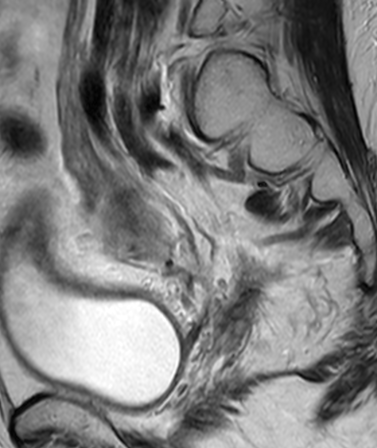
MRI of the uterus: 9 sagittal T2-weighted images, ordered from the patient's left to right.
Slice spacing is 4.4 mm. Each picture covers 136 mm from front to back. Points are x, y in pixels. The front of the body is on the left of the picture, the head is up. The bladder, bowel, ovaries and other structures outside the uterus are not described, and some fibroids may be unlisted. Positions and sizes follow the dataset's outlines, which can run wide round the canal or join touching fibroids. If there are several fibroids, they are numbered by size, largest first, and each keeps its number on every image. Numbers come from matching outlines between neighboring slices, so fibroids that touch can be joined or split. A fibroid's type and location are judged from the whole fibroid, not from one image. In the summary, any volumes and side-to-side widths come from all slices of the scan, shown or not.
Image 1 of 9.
The plane lies through the left lateral part of the uterus.
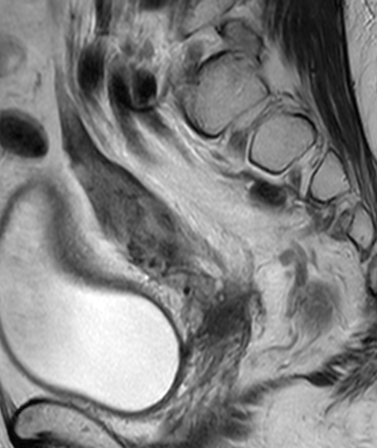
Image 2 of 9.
The plane lies through the left lateral part of the uterus.
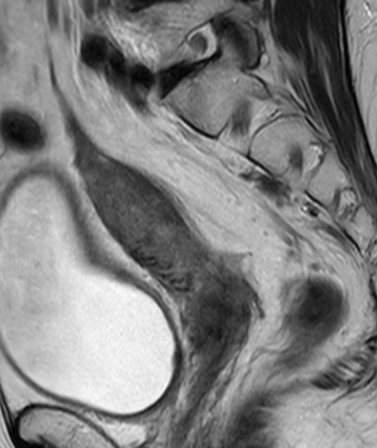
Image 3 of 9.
Level: through the left lateral part of the uterus.
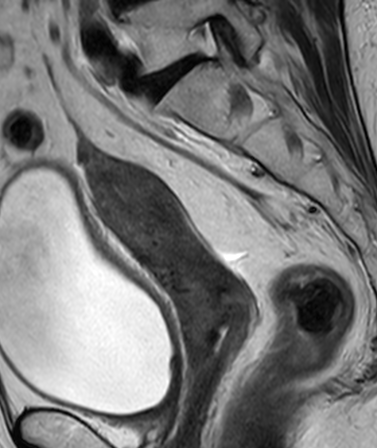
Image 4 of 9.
Level: through the edge of the endometrial canal.
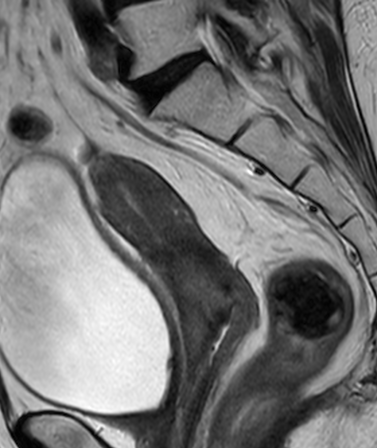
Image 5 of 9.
The slice passes through the body of the uterus and its endometrium.
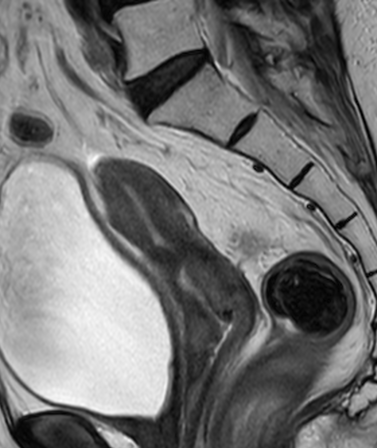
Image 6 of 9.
This image runs through the endometrial and endocervical canals. One fibroid is recorded on this image. Fibroid 2 at (186, 230): 11 x 6 mm, intramural, in the posterior body just above the isthmus.
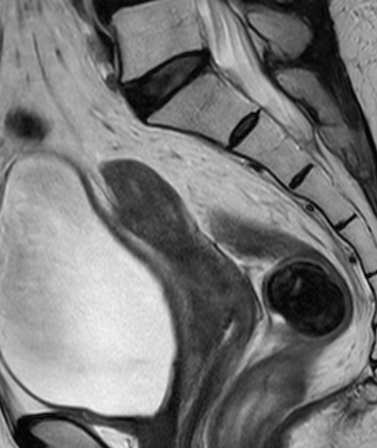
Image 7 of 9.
The plane lies through the edge of the endometrial canal. At least one fibroid is seen. Fibroid 1 at (151, 214): 20 x 15 mm, intramural, T2 isointense to the myometrium.
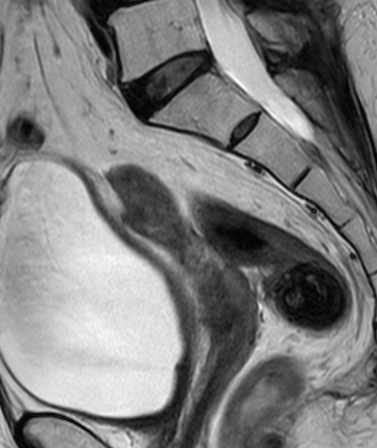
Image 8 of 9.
The plane lies through the myometrium, at the margin of the endometrial canal. At least one fibroid is seen. Fibroid 1 at (151, 210): 11 x 10 mm, intramural, T2 isointense to the myometrium. Fibroid 1 is larger on neighboring slices.
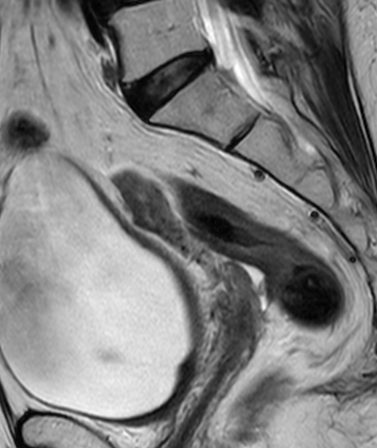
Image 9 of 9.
The plane lies through the right lateral part of the uterus, away from the endometrium.
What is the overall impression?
Anteverted uterus. With any fibroids the uterus measures about 80 x 34 x 40 mm (two sagittal diameters x width) and 50 mL. There are at least two fibroids. Fibroid 1, the largest (image 7): 20 x 15 mm, intramural, T2 isointense to the myometrium. Fibroid 2 (image 6): 11 x 6 mm, intramural, low in the posterior body, near the isthmus.